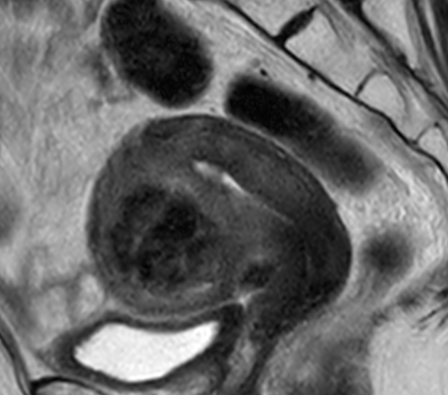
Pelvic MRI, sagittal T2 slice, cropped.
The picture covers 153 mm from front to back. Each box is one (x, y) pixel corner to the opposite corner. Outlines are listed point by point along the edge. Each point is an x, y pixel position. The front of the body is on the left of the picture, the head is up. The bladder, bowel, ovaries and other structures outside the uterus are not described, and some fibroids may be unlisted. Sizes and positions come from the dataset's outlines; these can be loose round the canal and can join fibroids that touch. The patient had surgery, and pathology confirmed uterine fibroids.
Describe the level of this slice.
The slice passes through the uterine canal.
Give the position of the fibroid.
Box (108, 186) to (217, 298).
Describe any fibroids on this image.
A fibroid measures 39 x 39 mm. It is T2 hypointense to the myometrium.